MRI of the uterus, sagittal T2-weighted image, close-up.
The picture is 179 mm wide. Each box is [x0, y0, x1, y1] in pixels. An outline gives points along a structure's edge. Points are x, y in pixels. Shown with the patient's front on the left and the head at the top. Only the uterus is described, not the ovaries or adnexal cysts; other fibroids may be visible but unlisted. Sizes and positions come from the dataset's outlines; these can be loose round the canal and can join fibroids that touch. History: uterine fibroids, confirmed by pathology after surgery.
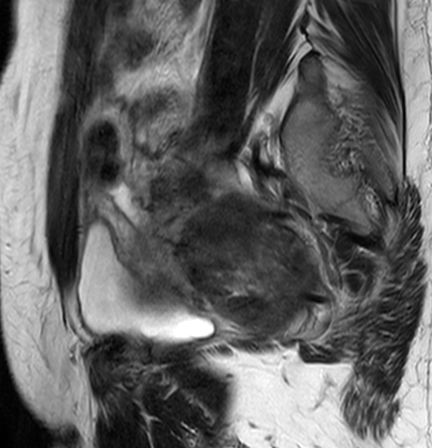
This image runs through the lateral part of the uterus. At least three leiomyomas are seen. Leiomyoma 1: 6.2 x 4.8 cm, intramural/subserosal. Leiomyoma 2: 1.3 x 0.9 cm. Leiomyoma 3: 1.2 x 0.9 cm, intramural. All are hypointense to the myometrium on T2. Leiomyoma 1 bulges the serosal contour.
Uterus with any fibroids: outline 186,152 213,159 245,191 277,202 316,245 320,283 313,300 289,326 250,333 216,317 141,309 125,297 122,267 140,219 143,191 164,164.
Leiomyoma 1: outline 226,194 242,194 261,205 312,252 317,272 312,298 277,328 254,330 224,317 179,262 186,221.
Leiomyoma 2 occupies outline 189,173 199,173 202,175 202,187 192,195 181,196 179,193 179,186.
Leiomyoma 3 occupies box [148, 176, 167, 203].